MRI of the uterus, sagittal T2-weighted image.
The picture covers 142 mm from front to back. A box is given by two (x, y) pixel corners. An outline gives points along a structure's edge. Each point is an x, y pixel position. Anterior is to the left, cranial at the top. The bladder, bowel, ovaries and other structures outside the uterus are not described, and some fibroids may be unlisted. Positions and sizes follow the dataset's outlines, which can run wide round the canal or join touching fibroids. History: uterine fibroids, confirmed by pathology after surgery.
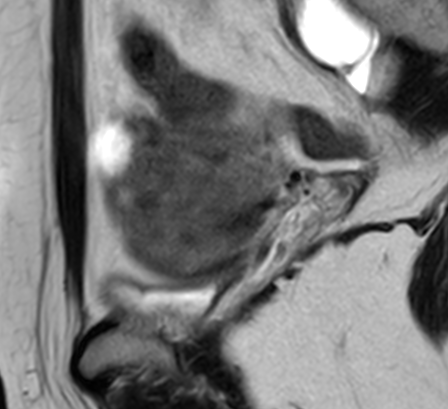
The plane lies through the lateral part of the uterus, away from the endometrium. This slice shows at least two fibroids. Fibroid 1: 7 x 5 mm. Fibroid 2: 6 x 4 mm, intramural. This slice cuts fibroid 1 off-center.
The whole uterus occupies box (102, 119)-(299, 275).
Fibroid 1 is seen at box (135, 192)-(156, 208).
Fibroid 2 occupies box (181, 232)-(195, 244).